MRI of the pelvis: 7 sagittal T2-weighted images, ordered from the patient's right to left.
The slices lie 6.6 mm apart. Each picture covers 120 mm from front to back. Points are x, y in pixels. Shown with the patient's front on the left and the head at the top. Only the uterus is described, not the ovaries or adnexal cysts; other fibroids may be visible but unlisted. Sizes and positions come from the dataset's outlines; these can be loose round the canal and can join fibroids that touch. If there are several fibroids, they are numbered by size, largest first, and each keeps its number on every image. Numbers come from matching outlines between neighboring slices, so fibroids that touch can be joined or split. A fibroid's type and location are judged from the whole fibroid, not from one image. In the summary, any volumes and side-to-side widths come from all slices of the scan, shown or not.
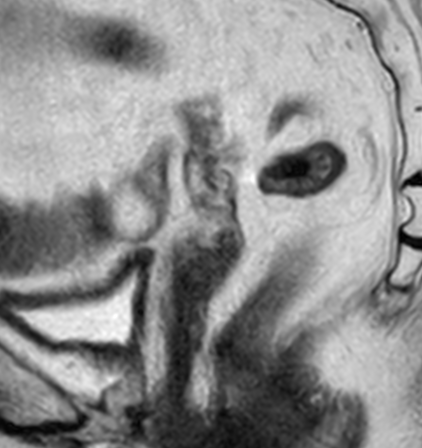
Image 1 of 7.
The slice passes through the cervix. Points: cervical stroma (201, 266).
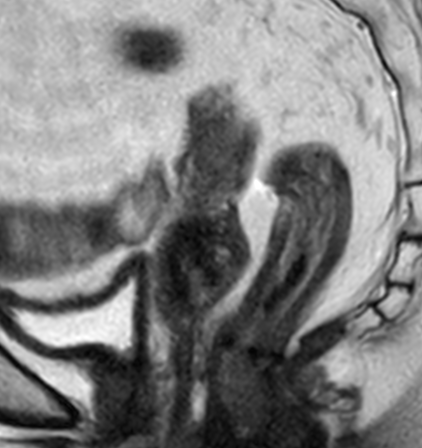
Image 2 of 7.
Level: through the endocervical canal, with the endometrium out of plane. Points: myometrium (219, 151), endocervical canal (198, 285).
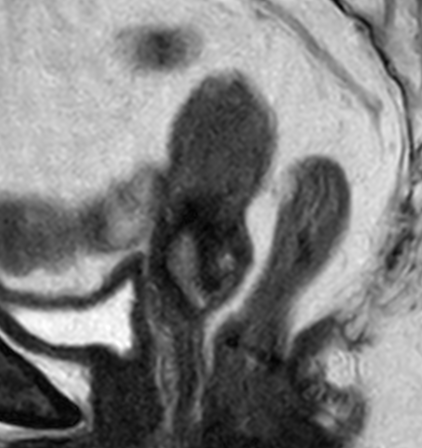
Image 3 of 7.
This image runs through the endocervical canal, with the endometrium out of plane. Points: myometrium (220, 152), endocervical canal (182, 259).
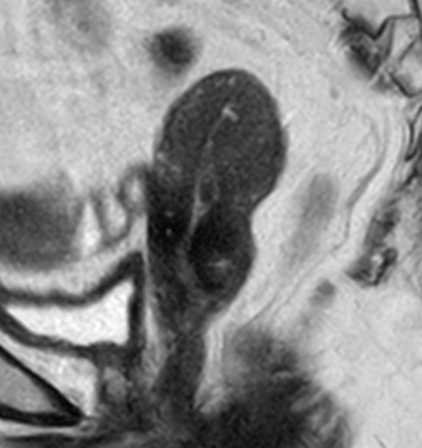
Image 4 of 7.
This image runs along the endocervical canal and up the endometrial canal. There is an 8 x 4 mm submucosal fibroid. Points: myometrium (250, 151), endometrial canal (205, 166), fibroid (207, 184).
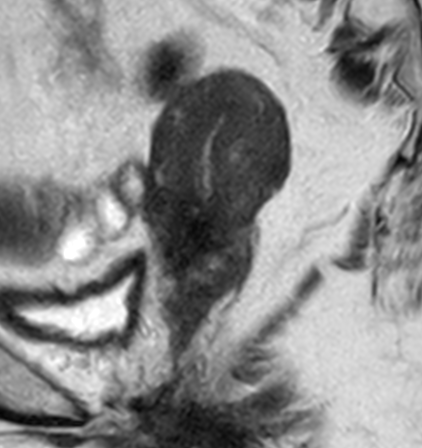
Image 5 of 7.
The slice passes through the endometrial canal. Points: myometrium (205, 243), endometrial canal (210, 145).
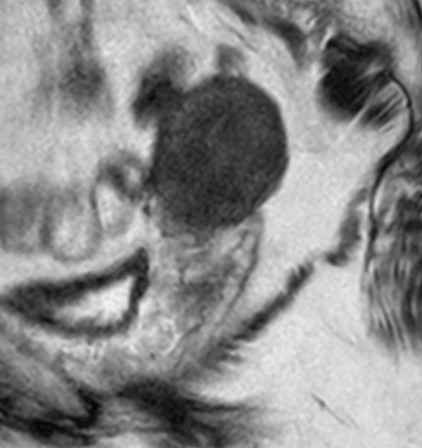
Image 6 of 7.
The plane lies through the myometrium, at the margin of the endometrial canal. Points: myometrium (207, 187), endometrial canal (220, 123).
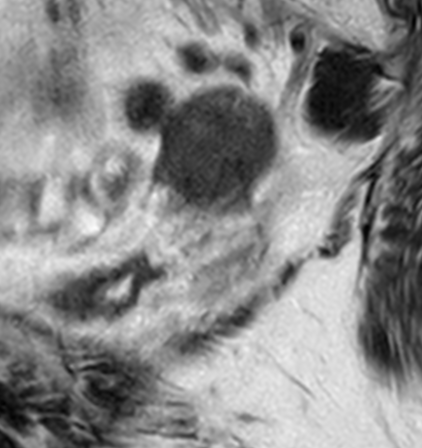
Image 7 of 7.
Level: through the left lateral part of the uterus. Points: myometrium (219, 142).
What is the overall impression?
Uterine size with any fibroids: about 7.1 x 3.8 x 4.6 cm, 60 mL. One fibroid is recorded. The fibroid (image 4): 8 x 4 mm, submucosal.